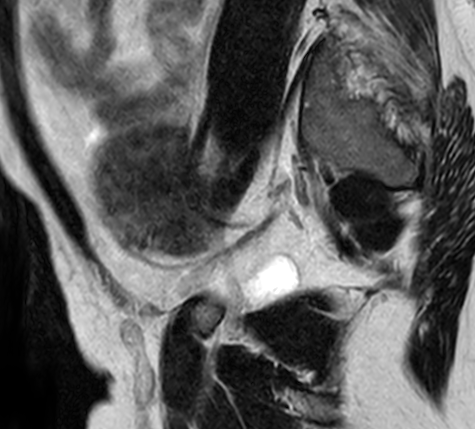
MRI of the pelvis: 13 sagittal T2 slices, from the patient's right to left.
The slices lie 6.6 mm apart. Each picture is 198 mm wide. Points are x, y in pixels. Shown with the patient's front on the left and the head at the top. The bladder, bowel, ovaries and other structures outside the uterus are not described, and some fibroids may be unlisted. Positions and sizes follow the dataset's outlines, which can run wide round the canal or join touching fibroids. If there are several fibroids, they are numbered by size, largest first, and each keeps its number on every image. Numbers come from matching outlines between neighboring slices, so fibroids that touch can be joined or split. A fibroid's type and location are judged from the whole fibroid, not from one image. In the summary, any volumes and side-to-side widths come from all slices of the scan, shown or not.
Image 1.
The slice passes through the right lateral part of the uterus, away from the endometrium.
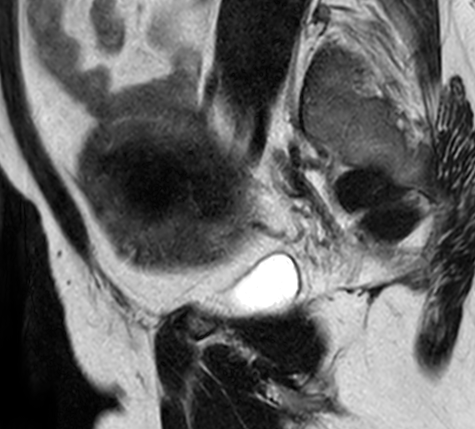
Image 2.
This image runs through the right lateral part of the uterus, away from the endometrium. This slice shows at least two myomas. Myoma 1 at (152, 181): 3.1 x 3.1 cm, in the posterior body. Myoma 2 at (212, 193): 2.4 x 1.7 cm, intramural, in the posterior uterine body. Both are hypointense to the myometrium on T2.
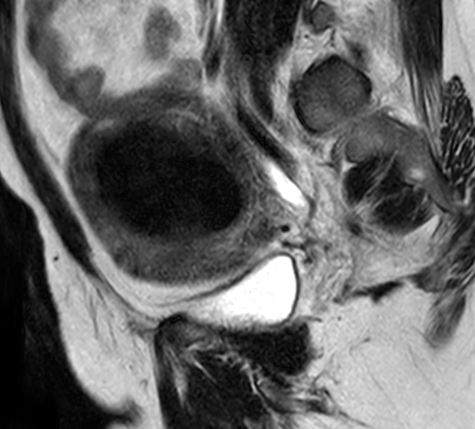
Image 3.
The plane lies through the right lateral part of the uterus. One myoma is recorded on this image. Myoma 1 at (156, 182): 6.5 x 4.6 cm, in the posterior uterine body, T2 hypointense to the myometrium.
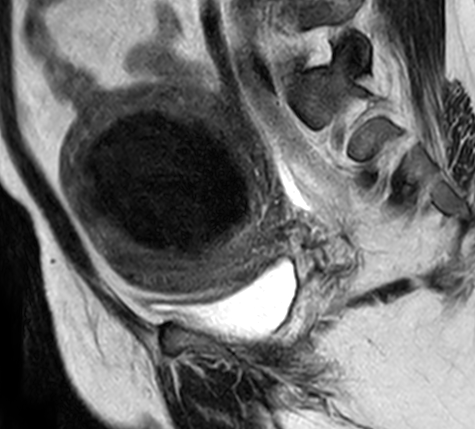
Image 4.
This image runs through the right lateral part of the uterus, away from the endometrium. One myoma is recorded on this image. Myoma 1 at (176, 184): 7.5 x 5.9 cm, in the posterior uterine body, T2 hypointense to the myometrium.
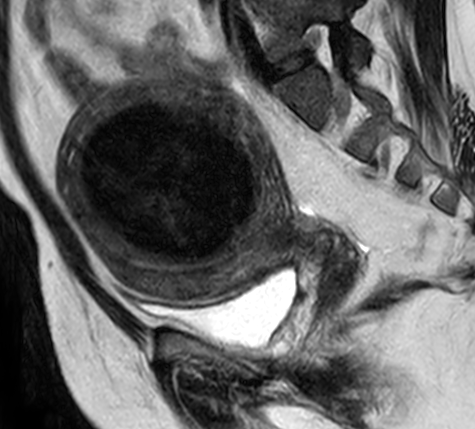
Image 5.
The slice passes through the body of the uterus and its endometrium. At least one myoma is seen. Myoma 1 at (178, 183): 7.8 x 6.2 cm, in the posterior body, T2 hypointense to the myometrium.
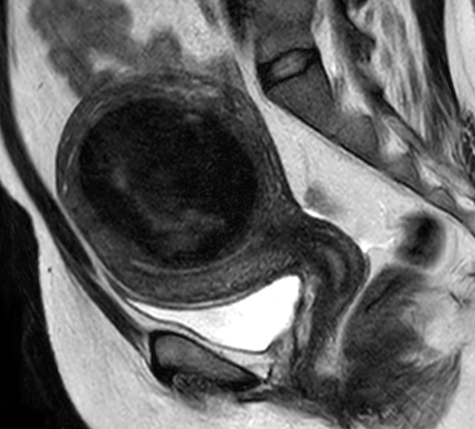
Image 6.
The slice passes along the endocervical canal and up the endometrial canal. One myoma is recorded on this image. Myoma 1 at (181, 187): 8.3 x 6.8 cm, in the posterior body, T2 hypointense to the myometrium.
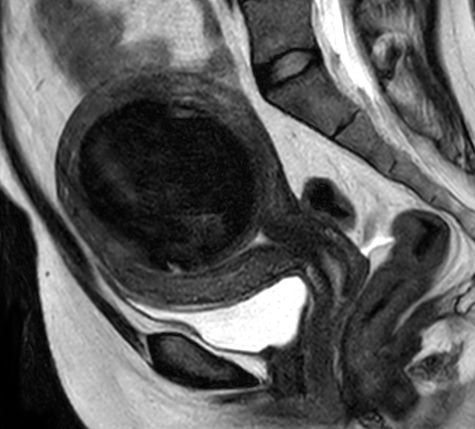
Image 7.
The slice passes along the endocervical canal and up the endometrial canal. At least one myoma is seen. Myoma 1 at (173, 185): 8.0 x 7.0 cm, in the posterior uterine body, T2 hypointense to the myometrium.
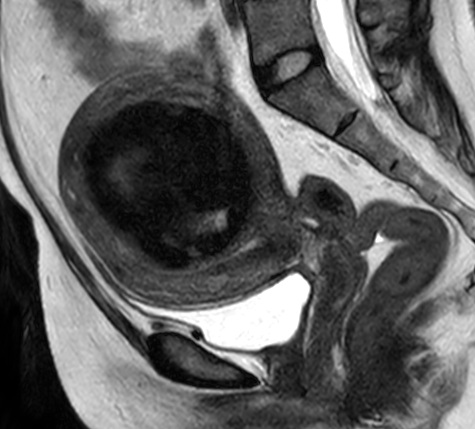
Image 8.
Level: through the endometrial canal. One myoma is recorded on this image. Myoma 1 at (173, 183): 7.6 x 6.8 cm, in the posterior uterine body, T2 hypointense to the myometrium.
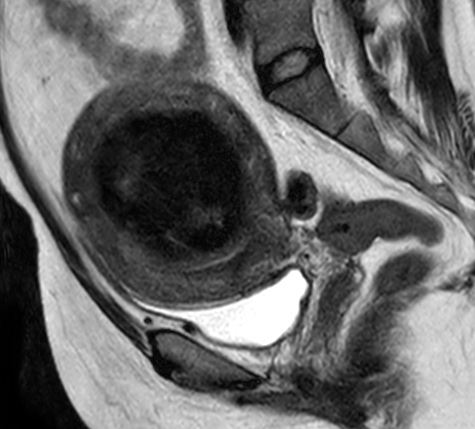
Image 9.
Level: through the endometrial canal. One myoma is recorded on this image. Myoma 1 at (171, 182): 7.3 x 6.4 cm, in the posterior body, T2 hypointense to the myometrium.
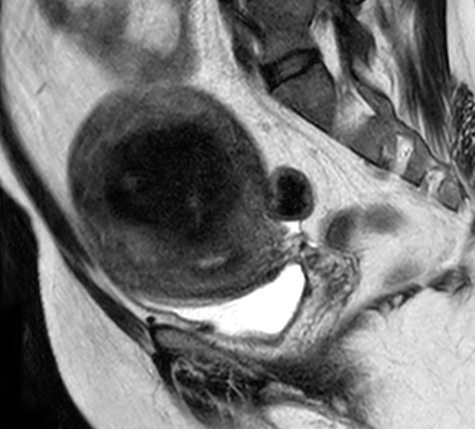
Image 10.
The plane lies through the myometrium, at the margin of the endometrial canal. At least one myoma is seen. Myoma 1 at (173, 179): 6.1 x 5.5 cm, in the posterior body, T2 hypointense to the myometrium.
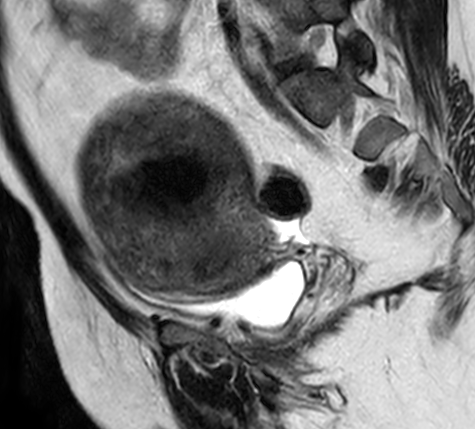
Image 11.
Level: through the left lateral part of the uterus. One myoma is recorded on this image. Myoma 1 at (178, 187): 4.6 x 2.9 cm, in the posterior body, T2 hypointense to the myometrium.
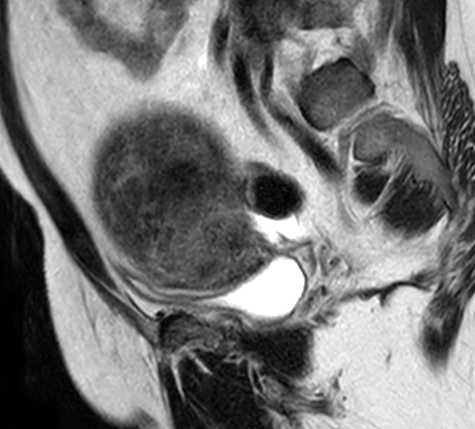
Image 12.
Level: through the left lateral part of the uterus, away from the endometrium. At least one myoma is seen. Myoma 1 at (185, 179): 1.8 x 1.5 cm, in the posterior body, T2 hypointense to the myometrium.
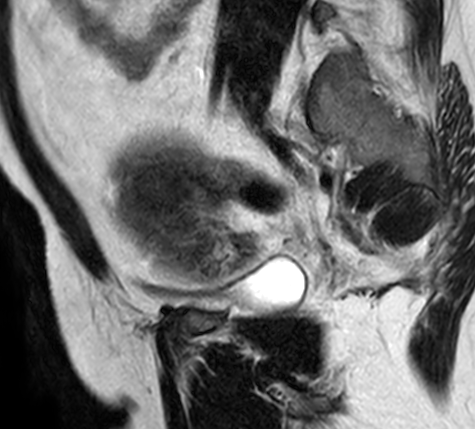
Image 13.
The slice passes through the left lateral part of the uterus, away from the endometrium.
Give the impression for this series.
- The uterus lies anteverted.
- With any fibroids the uterus measures about 13.9 x 9.6 x 8.6 cm (two sagittal diameters x width) and 480 mL.
- Two myomas are numbered.
- Myoma 1, the largest (image 6): 8.3 x 6.8 x 7.3 cm, in the posterior uterine body, T2 hypointense to the myometrium.
- Myoma 2 (image 2): 2.4 x 1.7 cm, intramural, in the posterior body, T2 hypointense to the myometrium.
- The myomas together take up about 194 mL.
- The diagnosis of leiomyoma was confirmed by pathology.